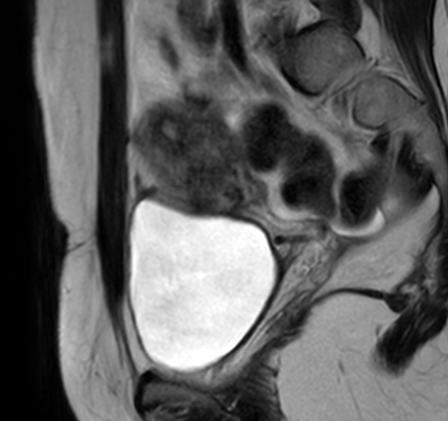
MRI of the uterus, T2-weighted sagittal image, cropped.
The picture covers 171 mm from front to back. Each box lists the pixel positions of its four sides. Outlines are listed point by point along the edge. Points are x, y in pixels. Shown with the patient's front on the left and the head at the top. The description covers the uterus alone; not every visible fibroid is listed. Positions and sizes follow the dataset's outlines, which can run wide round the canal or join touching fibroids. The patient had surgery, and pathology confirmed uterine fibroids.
Level: through the edge of the endometrial canal.
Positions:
- Whole uterus: outline (166, 99) (192, 104) (230, 133) (235, 157) (259, 182) (250, 201) (214, 205) (157, 185) (139, 155) (137, 134) (140, 120)
- Endometrium: box left=162, top=119, right=176, bottom=138